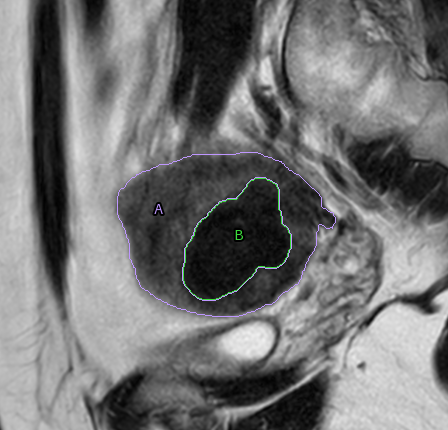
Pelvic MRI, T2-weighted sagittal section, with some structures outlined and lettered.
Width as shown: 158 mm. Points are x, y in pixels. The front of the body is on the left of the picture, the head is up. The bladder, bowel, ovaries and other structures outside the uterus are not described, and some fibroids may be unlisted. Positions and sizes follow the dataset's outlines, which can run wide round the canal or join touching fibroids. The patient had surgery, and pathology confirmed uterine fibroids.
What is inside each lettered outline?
A: myometrium
B: fibroid
The slice passes through the lateral part of the uterus, away from the endometrium. A 4.9 x 3.3 cm fibroid is seen. It is T2 hypointense to the myometrium.